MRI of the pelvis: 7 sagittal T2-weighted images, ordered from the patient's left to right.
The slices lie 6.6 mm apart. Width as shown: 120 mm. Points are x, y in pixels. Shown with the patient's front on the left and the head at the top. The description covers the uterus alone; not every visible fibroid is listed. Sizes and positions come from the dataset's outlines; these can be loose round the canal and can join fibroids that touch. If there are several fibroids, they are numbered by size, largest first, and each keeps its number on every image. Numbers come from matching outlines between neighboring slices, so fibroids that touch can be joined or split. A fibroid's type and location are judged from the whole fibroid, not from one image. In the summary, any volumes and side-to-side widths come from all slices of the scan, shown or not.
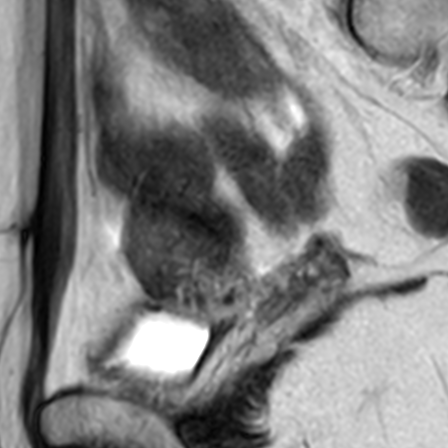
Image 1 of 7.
This image runs through the left lateral part of the uterus, away from the endometrium. At least two fibroids are seen. Fibroid 1 at (219, 226): 8 x 8 mm, intramural, in the posterior uterine body. Fibroid 2 at (163, 280): 10 x 9 mm, intramural, in the anterior uterine body.
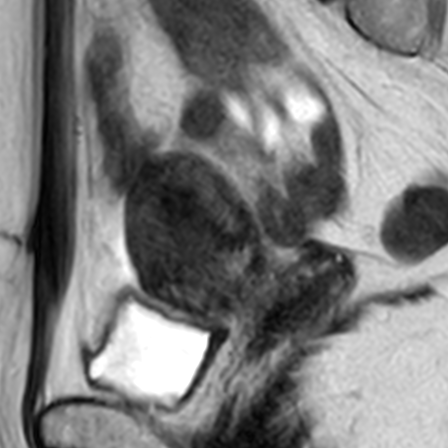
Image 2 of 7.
The slice passes through the left lateral part of the uterus, away from the endometrium. At least two fibroids are seen. Fibroid 1 at (232, 228): 12 x 11 mm, intramural, in the posterior uterine body. Fibroid 2 at (160, 273): 11 x 9 mm, intramural, in the anterior body, T2 hypointense to the myometrium.
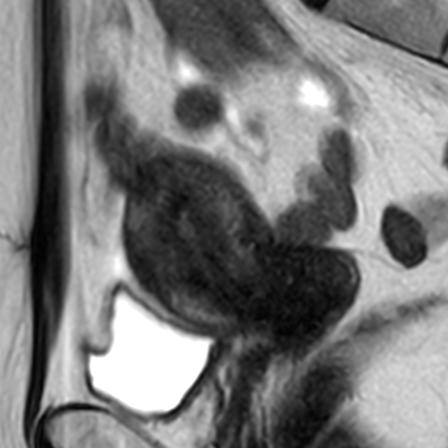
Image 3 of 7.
This image runs through the body of the uterus and its endometrium.
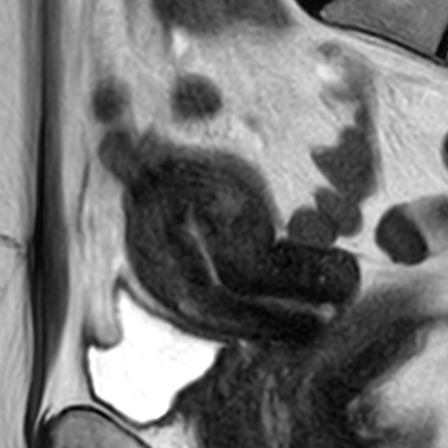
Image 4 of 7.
This image runs along the endocervical canal and up the endometrial canal. At least one fibroid is seen. Fibroid 3 at (249, 219): 10 x 7 mm, intramural, in the posterior body. Fibroid 3 lies 6 mm from the endometrium.
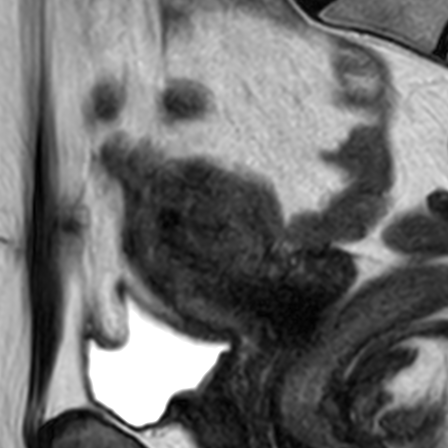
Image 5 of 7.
The slice passes through the edge of the endometrial canal. Two fibroids are recorded on this image. Fibroid 4 at (130, 239): 8 x 6 mm, intramural/subserosal, in the anterior fundus. Fibroid 5 at (169, 215): 7 x 5 mm, intramural.
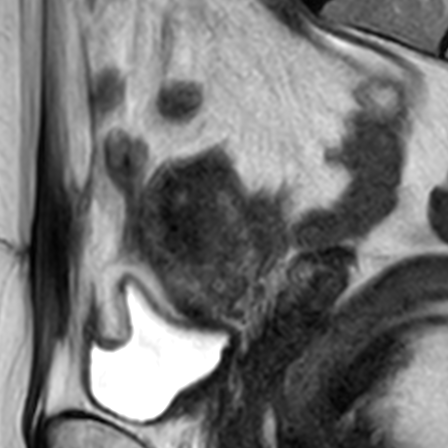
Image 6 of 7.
This image runs through the edge of the endometrial canal.
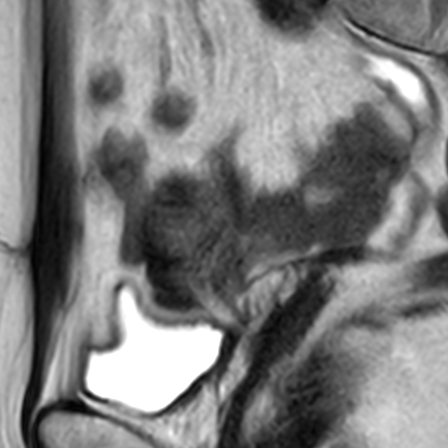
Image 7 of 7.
This image runs through the right lateral part of the uterus.
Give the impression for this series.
The uterus is anteverted. With any fibroids the uterus measures about 68 x 41 x 46 mm (two sagittal diameters x width) and 70 mL. At least five fibroids are recorded. Fibroid 1, the largest (image 2): 12 x 11 mm, intramural, in the posterior body. Fibroid 2 (image 2): 11 x 9 mm, intramural, in the anterior uterine body, T2 hypointense to the myometrium. Fibroid 3 (image 4): 10 x 7 mm, intramural, in the posterior uterine body. The diagnosis of leiomyoma was confirmed by pathology.